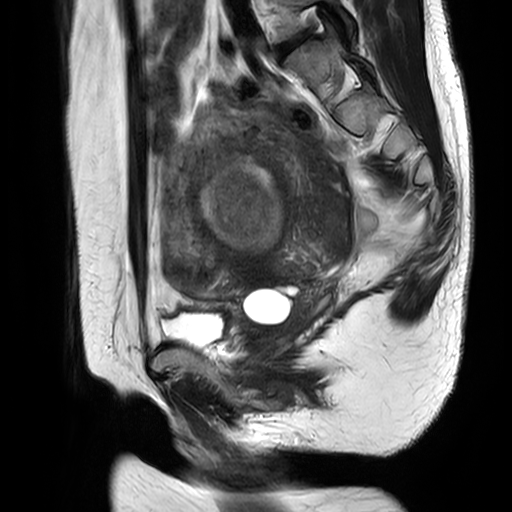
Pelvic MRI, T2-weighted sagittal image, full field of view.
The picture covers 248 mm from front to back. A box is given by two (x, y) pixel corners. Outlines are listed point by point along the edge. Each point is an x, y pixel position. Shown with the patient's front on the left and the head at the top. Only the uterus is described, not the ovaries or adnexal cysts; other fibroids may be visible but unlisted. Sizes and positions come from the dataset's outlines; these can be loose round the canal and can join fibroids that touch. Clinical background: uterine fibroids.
The slice passes through the endometrial canal. Three fibroids are recorded on this image. Fibroid 1 at (240, 206): 35 x 32 mm. Fibroid 2 at (328, 211): 36 x 20 mm, intramural. Fibroid 3 at (195, 273): 28 x 16 mm, intramural. Fibroid 1 is larger on neighboring slices. At least two nabothian cysts are seen, the largest 25 mm.